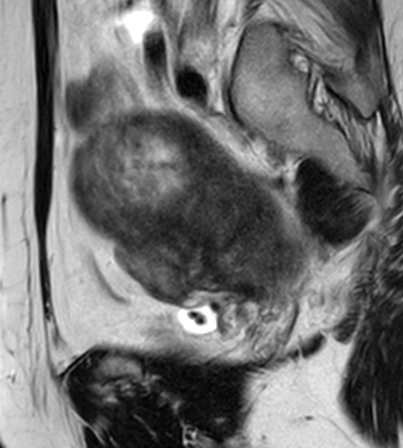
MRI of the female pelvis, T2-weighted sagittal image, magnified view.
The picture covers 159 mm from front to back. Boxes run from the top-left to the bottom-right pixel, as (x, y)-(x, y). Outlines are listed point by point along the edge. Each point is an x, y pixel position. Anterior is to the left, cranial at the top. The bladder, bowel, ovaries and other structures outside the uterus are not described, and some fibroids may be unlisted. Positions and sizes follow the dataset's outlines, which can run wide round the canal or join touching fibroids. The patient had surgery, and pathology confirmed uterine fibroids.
Level: through the lateral part of the uterus. There is a 49 x 44 mm intramural fibroid. It reaches the serosa. It has heterogeneous T2 signal.
On this image:
- Uterus with any fibroids: outline (160, 111) (197, 121) (289, 217) (305, 264) (284, 293) (174, 302) (149, 290) (119, 259) (76, 193) (72, 162) (81, 139) (100, 122)
- Fibroid: outline (120, 124) (154, 124) (175, 133) (198, 167) (191, 199) (146, 226) (107, 223) (92, 209) (80, 183) (80, 157) (88, 139)